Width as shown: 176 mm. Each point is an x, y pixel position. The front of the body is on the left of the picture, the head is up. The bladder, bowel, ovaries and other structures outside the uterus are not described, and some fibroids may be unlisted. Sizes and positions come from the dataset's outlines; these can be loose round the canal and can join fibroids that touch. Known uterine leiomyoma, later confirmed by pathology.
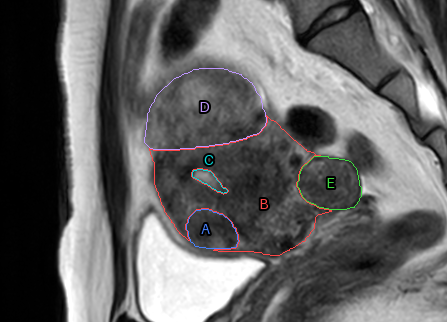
MRI of the female pelvis, sagittal T2 slice, with lettered outlines.
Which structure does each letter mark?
A: fibroid 3
B: myometrium
C: endometrial canal
D: fibroid 1
E: fibroid 2
Level: through the body of the uterus and its endometrium. Three fibroids are recorded on this image. Fibroid 1 at (204, 107): 5.0 x 3.3 cm, at the posterior fundus, intermediate T2 signal. Fibroid 2 at (330, 183): 2.6 x 2.2 cm, at the posterior isthmus, T2 isointense to the myometrium. Fibroid 3 at (209, 229): 2.2 x 1.7 cm, intramural/subserosal, in the anterior body, T2 isointense to the myometrium. Fibroid 1 is larger on neighboring slices.